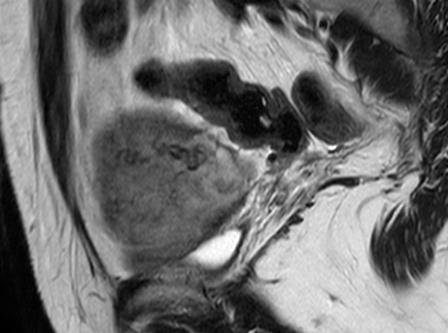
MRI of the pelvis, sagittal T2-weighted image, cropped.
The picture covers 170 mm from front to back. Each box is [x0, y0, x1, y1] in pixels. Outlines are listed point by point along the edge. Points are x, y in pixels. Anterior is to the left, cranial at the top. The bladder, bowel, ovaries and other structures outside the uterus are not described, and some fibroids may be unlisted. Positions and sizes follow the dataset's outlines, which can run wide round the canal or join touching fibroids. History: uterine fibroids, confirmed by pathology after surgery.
The slice passes through the lateral part of the uterus.
The whole uterus occupies box [92, 112, 253, 256].